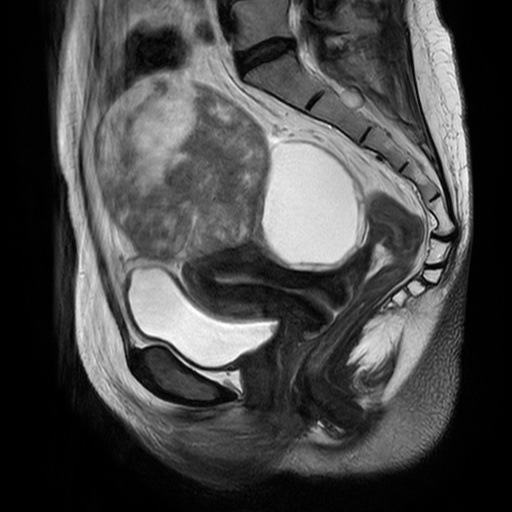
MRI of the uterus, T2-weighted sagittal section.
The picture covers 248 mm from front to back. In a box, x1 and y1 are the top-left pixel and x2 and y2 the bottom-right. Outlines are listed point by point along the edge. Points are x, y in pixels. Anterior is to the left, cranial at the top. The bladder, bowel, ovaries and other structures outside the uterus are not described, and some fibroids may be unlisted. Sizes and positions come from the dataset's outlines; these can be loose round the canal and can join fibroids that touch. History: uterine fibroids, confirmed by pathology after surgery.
The slice passes along the endocervical canal and up the endometrial canal. The uterus lies anteverted. Endometrial thickness is about 5 mm here.
Uterus with any fibroids: box x1=183 y1=242 x2=348 y2=331.
Endometrial and endocervical canal: outline 222,274 247,274 251,277 265,280 287,289 320,288 329,295 336,310 336,314 333,318 330,317 306,297 295,292 285,291 262,283 219,282 214,279 214,276.